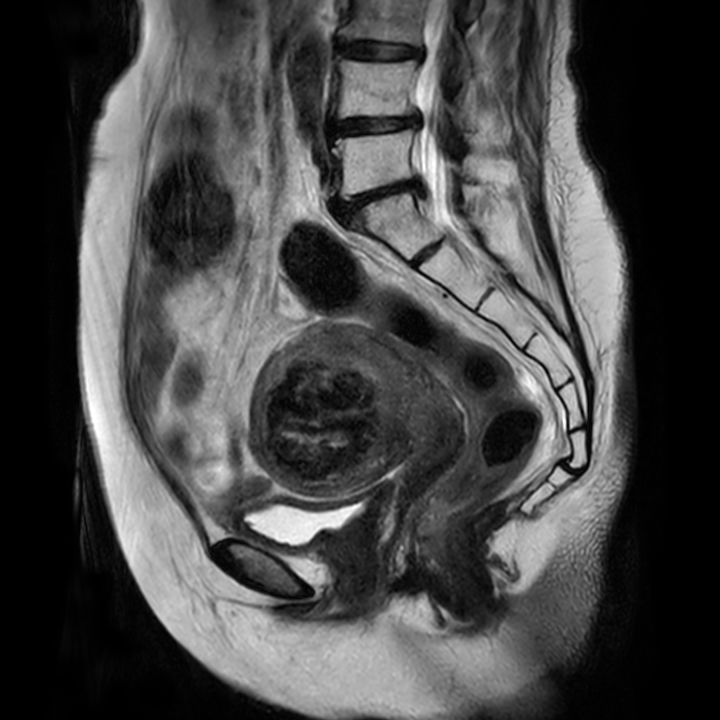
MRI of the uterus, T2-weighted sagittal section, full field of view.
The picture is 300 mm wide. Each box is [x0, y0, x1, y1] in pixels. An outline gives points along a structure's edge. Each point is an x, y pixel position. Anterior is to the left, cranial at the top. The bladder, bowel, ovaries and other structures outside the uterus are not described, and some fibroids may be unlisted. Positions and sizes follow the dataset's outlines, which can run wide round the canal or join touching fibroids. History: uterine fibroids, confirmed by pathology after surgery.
The plane lies through the lateral part of the uterus. A myoma measures 5.2 x 4.7 cm. It is T2 hypointense to the myometrium.
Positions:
- Uterus: box [247, 324, 463, 496]
- Myoma: box [266, 363, 373, 481]